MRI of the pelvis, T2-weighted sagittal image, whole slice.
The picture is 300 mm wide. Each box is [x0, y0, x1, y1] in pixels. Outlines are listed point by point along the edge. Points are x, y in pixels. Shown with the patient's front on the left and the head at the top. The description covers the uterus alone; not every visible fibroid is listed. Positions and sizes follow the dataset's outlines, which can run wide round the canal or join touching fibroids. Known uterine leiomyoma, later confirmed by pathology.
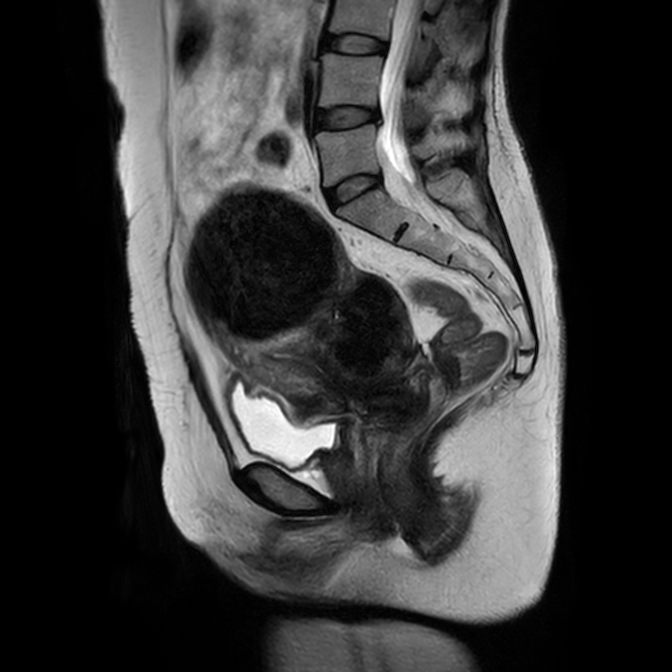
Level: through the endometrial and endocervical canals. At least three myomas are seen. Myoma 1: 68 x 67 mm, intramural/subserosal, in the posterior body and fundus. Myoma 2: 46 x 42 mm, intramural/subserosal, in the posterior body just above the isthmus. Myoma 3: 17 x 13 mm, intramural/subserosal, in the anterior body just above the isthmus. All are hypointense to the myometrium on T2.
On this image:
- Uterus: outline 255,183 321,211 351,262 393,284 402,296 417,352 400,377 423,369 430,375 429,404 415,422 377,427 346,412 300,424 272,387 246,377 214,345 189,301 182,261 192,228 212,203 230,187
- Endocervical canal: outline 383,397 410,397 428,406 422,414 413,416 399,409 382,409 367,401 372,398
- Endometrium: outline 263,354 289,354 296,357 309,359 318,365 328,380 333,384 329,383 327,380 310,364 304,361 299,360 295,358 281,357 280,356 270,356 269,355
- Myoma 1: outline 249,193 270,194 304,207 326,226 335,254 333,289 312,319 257,338 237,335 205,318 191,292 188,261 202,220 220,202
- Myoma 2: outline 365,277 389,287 401,302 412,342 396,372 370,380 343,372 319,330
- Myoma 3: outline 309,395 324,399 325,409 315,417 302,422 290,409 290,397